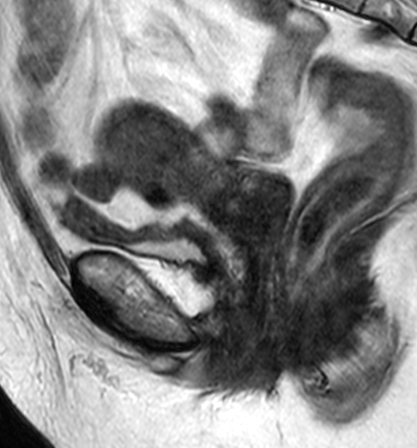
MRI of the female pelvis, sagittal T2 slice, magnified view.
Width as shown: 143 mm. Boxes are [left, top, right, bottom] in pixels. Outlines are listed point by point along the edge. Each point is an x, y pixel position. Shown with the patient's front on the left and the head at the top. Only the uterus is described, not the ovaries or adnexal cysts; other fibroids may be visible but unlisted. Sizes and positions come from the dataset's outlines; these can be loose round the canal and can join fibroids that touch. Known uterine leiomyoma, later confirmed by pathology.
Level: through the myometrium beside the endometrial canal. There is a 10 x 6 mm intramural/subserosal fibroid at (157, 197).